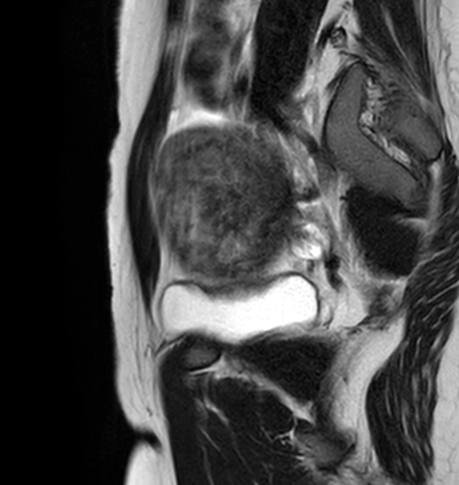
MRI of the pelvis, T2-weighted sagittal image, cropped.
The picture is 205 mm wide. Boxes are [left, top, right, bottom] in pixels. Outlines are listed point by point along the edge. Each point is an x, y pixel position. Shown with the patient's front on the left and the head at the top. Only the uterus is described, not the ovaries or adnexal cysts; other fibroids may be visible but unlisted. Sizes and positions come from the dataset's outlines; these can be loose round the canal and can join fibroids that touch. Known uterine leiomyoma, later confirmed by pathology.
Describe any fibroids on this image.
There is a 54 x 51 mm fibroid. It is larger on neighboring slices. It is T2 isointense to the myometrium.
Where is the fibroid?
Box [171, 143, 284, 256].
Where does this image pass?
This image runs through the lateral part of the uterus, away from the endometrium.